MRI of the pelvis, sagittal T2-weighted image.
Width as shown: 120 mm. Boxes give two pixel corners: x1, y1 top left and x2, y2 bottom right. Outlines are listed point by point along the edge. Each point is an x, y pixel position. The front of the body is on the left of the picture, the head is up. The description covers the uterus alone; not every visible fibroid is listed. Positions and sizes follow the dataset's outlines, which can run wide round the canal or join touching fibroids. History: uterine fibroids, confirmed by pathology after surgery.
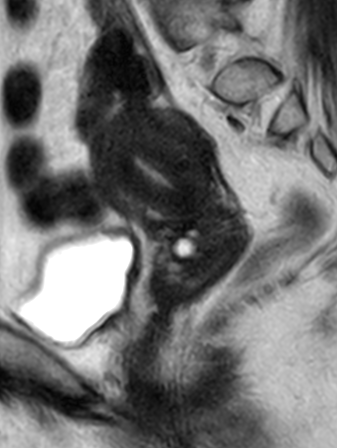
This image runs through the body of the uterus and its endometrium. At least four fibroids are seen. Fibroid 1 at (200, 145): 1.2 x 0.8 cm, intramural/subserosal, in the posterior body just above the isthmus, T2 hypointense to the myometrium. Fibroid 2 at (99, 143): 8 x 7 mm. Fibroid 3 at (180, 165): 6 x 5 mm, intramural, low in the posterior body, near the isthmus. Fibroid 4 at (157, 120): 6 x 5 mm, intramural, high in the posterior body, near the fundus. Fibroid 1 bulges the serosal contour. There is a nabothian cyst of 8 mm.